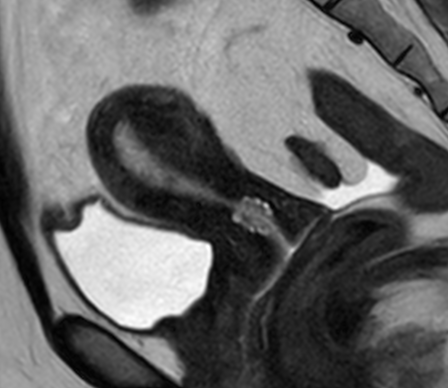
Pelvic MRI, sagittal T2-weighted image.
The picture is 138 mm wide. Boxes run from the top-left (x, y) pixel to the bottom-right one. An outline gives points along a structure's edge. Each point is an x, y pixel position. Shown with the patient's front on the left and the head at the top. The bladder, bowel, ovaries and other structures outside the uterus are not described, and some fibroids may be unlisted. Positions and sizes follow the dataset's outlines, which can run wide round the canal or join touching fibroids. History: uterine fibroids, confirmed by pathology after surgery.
Level: along the endocervical canal and up the endometrial canal. The uterus is anteverted. In this plane the uterus measures 7.8 x 4.5 cm. Endometrial thickness is about 8 mm here.
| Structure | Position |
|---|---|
| uterus with any fibroids | outline 122,87 183,94 238,169 314,211 312,228 259,288 240,282 219,235 126,206 110,187 92,156 90,114 |
| endometrial and endocervical canal | outline 118,122 127,124 148,155 195,180 206,190 237,203 245,198 262,201 278,224 290,248 283,248 272,237 256,228 249,230 238,224 233,217 235,211 230,206 159,188 140,179 118,158 113,148 111,135 |